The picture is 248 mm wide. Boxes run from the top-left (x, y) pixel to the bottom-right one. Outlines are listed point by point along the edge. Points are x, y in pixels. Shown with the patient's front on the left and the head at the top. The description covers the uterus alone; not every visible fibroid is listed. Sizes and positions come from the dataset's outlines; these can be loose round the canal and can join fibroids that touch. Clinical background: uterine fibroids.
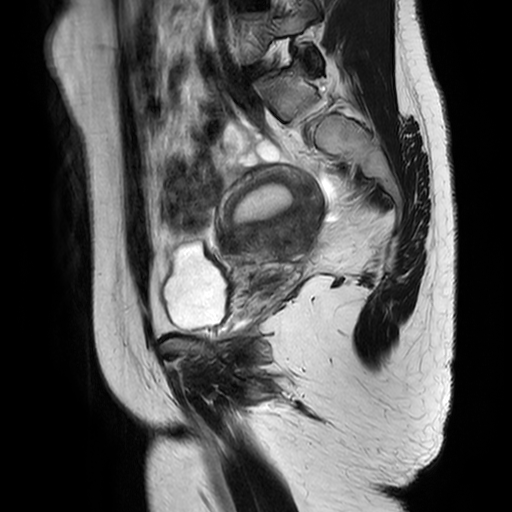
MRI of the uterus, sagittal T2 slice, whole slice.
The plane lies through the endometrial canal. At least two myomas are seen. Myoma 1: 1.4 x 1.3 cm, intramural, in the posterior uterine body, T2 isointense to the myometrium. Myoma 2: 8 x 6 mm, at the fundus. Myoma 1 lies 8 mm from the endometrium.
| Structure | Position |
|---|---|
| whole uterus | outline 258,164 292,164 307,171 321,193 321,226 309,245 294,255 262,261 224,257 214,237 219,199 232,182 |
| endometrial canal | outline 267,183 285,185 292,195 291,204 266,218 233,224 238,203 246,194 |
| myoma 1 | outline 283,228 298,229 302,231 303,242 297,250 293,252 285,252 281,249 279,232 |
| myoma 2 | box (296, 184) to (312, 194) |